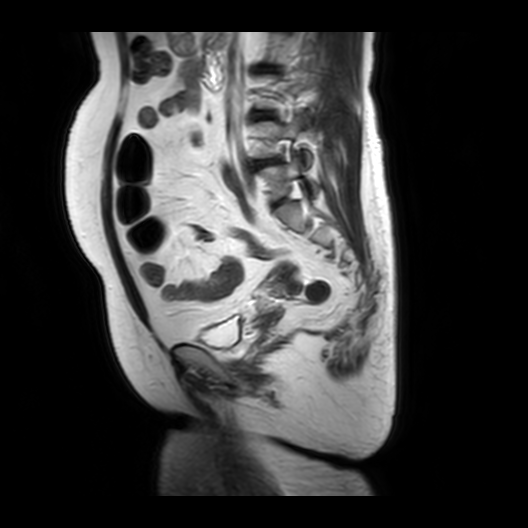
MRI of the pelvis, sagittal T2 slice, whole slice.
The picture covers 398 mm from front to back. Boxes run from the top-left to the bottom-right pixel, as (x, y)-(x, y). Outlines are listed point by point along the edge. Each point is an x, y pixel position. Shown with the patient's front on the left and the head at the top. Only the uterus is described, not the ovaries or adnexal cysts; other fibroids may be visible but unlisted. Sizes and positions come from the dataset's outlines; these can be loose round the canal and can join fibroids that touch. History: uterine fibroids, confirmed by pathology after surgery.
Level: through a fibroid, away from the endometrium. A myoma at (319, 292) measures 2.0 x 1.8 cm.